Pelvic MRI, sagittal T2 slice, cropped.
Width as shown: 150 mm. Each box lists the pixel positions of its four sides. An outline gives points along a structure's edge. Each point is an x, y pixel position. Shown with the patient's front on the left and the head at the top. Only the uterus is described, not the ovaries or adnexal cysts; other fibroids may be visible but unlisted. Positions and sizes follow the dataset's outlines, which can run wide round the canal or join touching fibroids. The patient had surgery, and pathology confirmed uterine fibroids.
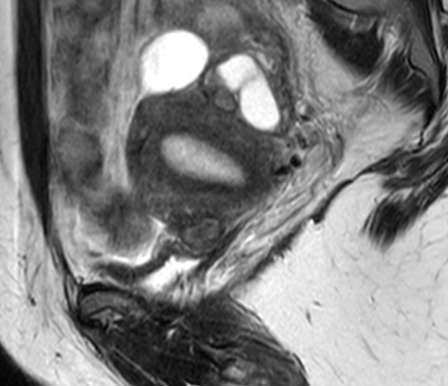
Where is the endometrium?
Box left=160, top=134, right=244, bottom=185.
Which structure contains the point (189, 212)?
Leiomyoma.
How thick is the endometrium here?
The endometrium is about 11 mm thick on this image.
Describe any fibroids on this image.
There is a 1.1 x 0.7 cm leiomyoma in the anterior uterine body at (189, 212). It is larger on neighboring slices. It is about isointense to the myometrium on T2.
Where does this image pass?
This image runs through the body of the uterus and its endometrium.